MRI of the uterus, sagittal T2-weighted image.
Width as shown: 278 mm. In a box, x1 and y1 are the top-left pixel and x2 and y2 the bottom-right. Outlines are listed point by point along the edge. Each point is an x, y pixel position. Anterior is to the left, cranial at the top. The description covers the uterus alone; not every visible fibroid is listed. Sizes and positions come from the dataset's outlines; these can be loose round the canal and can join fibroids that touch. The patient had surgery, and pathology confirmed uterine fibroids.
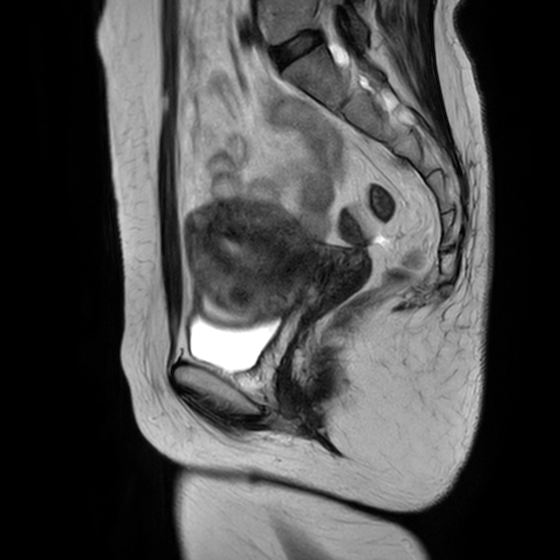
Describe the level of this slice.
This image runs through the body of the uterus and its endometrium.
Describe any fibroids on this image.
There is a 1.8 x 1.2 cm intramural fibroid in the anterior body at (241, 296). It is about isointense to the myometrium on T2.
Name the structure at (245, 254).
Endometrium.
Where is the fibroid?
Box x1=226 y1=285 x2=260 y2=308.